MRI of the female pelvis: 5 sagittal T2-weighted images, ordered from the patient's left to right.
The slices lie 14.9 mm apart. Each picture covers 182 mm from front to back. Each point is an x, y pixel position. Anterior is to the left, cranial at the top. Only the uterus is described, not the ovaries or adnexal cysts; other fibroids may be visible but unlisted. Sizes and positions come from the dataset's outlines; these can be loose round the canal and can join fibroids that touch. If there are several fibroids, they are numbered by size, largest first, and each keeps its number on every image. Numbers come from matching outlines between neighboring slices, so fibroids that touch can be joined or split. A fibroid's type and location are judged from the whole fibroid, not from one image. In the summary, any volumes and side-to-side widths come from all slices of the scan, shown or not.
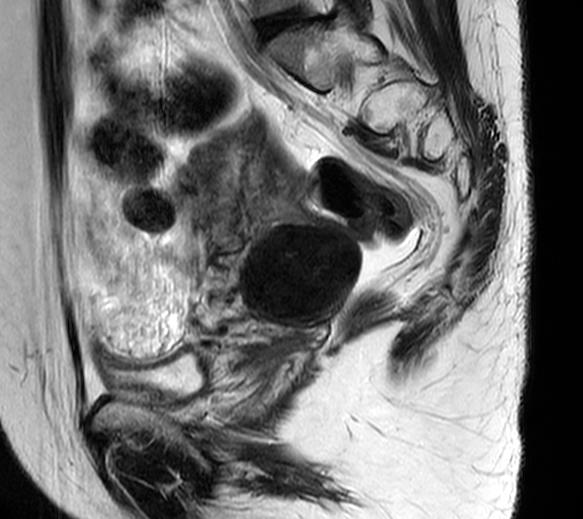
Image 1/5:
This image runs through the left lateral part of the uterus, away from the endometrium. Two myomas are recorded on this image. Myoma 1: 4.0 x 3.5 cm, subserosal, off the posterior body, T2 hypointense to the myometrium. Myoma 11: 1.4 x 1.0 cm, intramural/subserosal, high in the left lateral body, near the fundus, T2 isointense to the myometrium. Points: myometrium (260, 188), myoma 1 (298, 272), myoma 11 (210, 160).
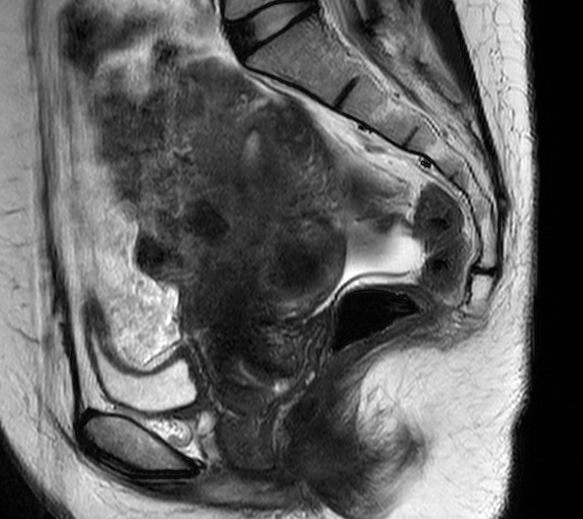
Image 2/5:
This image runs through the endocervical canal and the edge of the endometrial canal. This slice shows at least three myomas. Myoma 1: 1.8 x 1.4 cm, off the posterior body. Myoma 9: 1.5 x 1.1 cm, intramural, in the anterior body. Myoma 10: 1.4 x 0.9 cm, intramural/subserosal, in the anterior body just above the isthmus. All are T2 hypointense to the myometrium. Points: myometrium (191, 127), endocervical canal (276, 387), endometrium (253, 149), myoma 1 (296, 267), myoma 9 (202, 216), myoma 10 (149, 255).
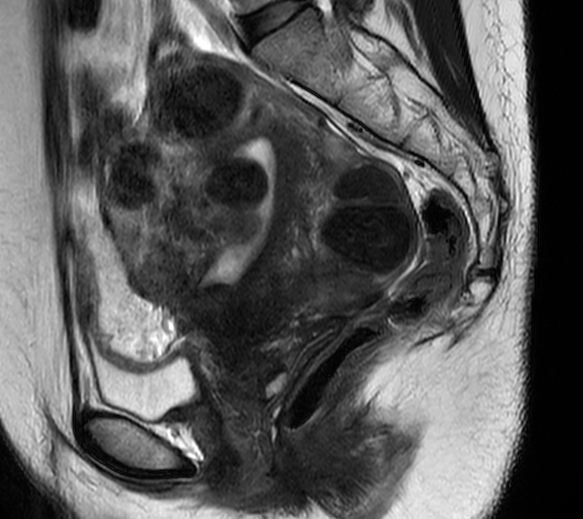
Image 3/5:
The slice passes through the endometrial canal. At least five myomas are seen. Myoma 2: 3.6 x 2.7 cm, submucosal. Myoma 4: 2.9 x 2.2 cm, intramural, in the anterior fundus, T2 hypointense to the myometrium. Myoma 5: 2.8 x 2.1 cm, intramural, in the posterior body, T2 hypointense to the myometrium. Myoma 7: 2.1 x 1.8 cm, intramural, in the anterior uterine body, T2 hypointense to the myometrium. Myoma 8: 2.1 x 1.1 cm, intramural, in the posterior uterine body, T2 hypointense to the myometrium. There is a nabothian cyst of 10 mm. Points: myometrium (298, 288), endometrium (231, 262), myoma 2 (222, 216), myoma 4 (196, 105), myoma 5 (378, 237), myoma 7 (131, 183), myoma 8 (376, 184), nabothian cyst (276, 385).
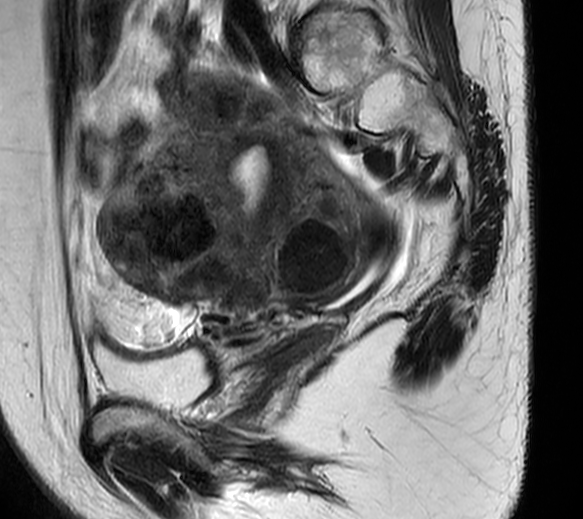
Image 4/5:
Level: through the endometrial canal. This slice shows at least six myomas. Myoma 3: 3.7 x 2.2 cm, intramural, in the anterior uterine body, T2 hypointense to the myometrium. Myoma 4: 1.9 x 1.5 cm, intramural, in the anterior fundus, T2 hypointense to the myometrium. Myoma 6: 2.4 x 2.1 cm, intramural, in the posterior uterine body, T2 hypointense to the myometrium. Myoma 12: 1.1 x 0.8 cm, intramural, in the anterior uterine body, T2 hypointense to the myometrium. Myoma 13: 1.0 x 0.6 cm, intramural, at the fundus. Myoma 14: 8 x 7 mm, intramural, in the posterior body. Points: myometrium (238, 272), endometrium (250, 173), myoma 3 (177, 228), myoma 4 (213, 107), myoma 6 (314, 255), myoma 12 (151, 185), myoma 13 (254, 112), myoma 14 (324, 206).
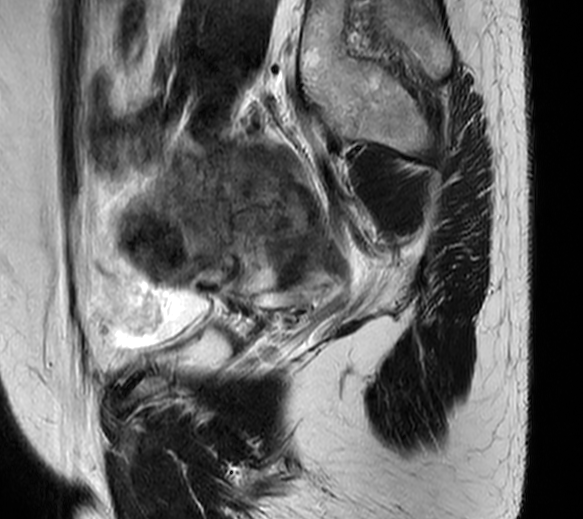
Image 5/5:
This image runs through the right lateral part of the uterus. This slice shows at least two myomas. Myoma 3: 2.2 x 2.1 cm, intramural, in the anterior body. Myoma 6: 1.5 x 0.8 cm, in the posterior body. Both are hypointense to the myometrium on T2. Points: myometrium (245, 206), myoma 3 (155, 245), myoma 6 (290, 272).
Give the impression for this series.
Uterine size with any fibroids: about 11.4 x 9.9 x 8.4 cm, 330 mL. At least 20 myomas are recorded. Myoma 1, the largest (image 1): 4.0 x 3.5 x 3.0 cm, subserosal, off the posterior body, T2 hypointense to the myometrium. Myoma 2 (image 3): 3.6 x 2.7 x 2.5 cm, submucosal. Myoma 3 (image 4): 3.7 x 2.2 x 3.5 cm, intramural, in the anterior body, T2 hypointense to the myometrium. Total myoma volume is about 86 mL. One nabothian cyst of 10 mm. Pathology after surgery confirmed uterine fibroids.